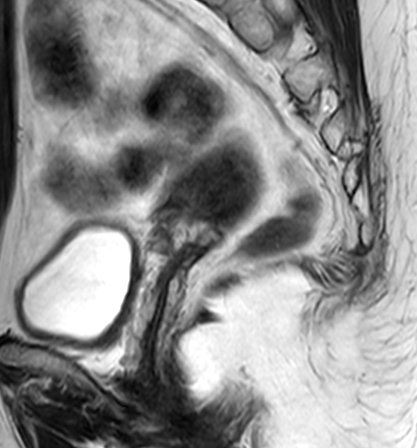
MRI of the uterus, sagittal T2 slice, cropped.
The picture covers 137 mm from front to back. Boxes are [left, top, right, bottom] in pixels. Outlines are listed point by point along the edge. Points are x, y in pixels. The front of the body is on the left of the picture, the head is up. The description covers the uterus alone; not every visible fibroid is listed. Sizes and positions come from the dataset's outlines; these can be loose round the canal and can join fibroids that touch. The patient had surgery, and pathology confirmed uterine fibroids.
The plane lies through the lateral part of the uterus.
The uterus with any fibroids is seen at outline 234,144 254,154 260,191 241,219 228,228 198,219 172,196 172,188 210,149.